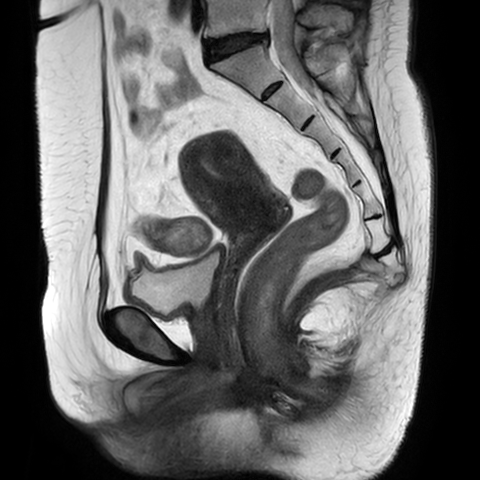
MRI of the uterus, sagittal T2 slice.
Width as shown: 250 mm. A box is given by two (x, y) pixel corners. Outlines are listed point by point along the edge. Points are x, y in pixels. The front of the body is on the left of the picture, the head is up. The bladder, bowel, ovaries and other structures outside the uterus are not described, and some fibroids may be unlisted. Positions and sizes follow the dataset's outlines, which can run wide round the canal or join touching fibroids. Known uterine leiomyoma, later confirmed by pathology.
Level: through the body of the uterus and its endometrium. Two fibroids are recorded on this image. Fibroid 1: 32 x 21 mm, submucosal, low in the posterior body, near the isthmus, T2 hypointense to the myometrium. Fibroid 2: 7 x 6 mm, in the posterior fundus.
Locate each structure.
Whole uterus: box (179, 131)-(290, 241).
The endometrium is seen at outline (201, 159) (204, 159) (205, 164) (210, 169) (213, 171) (221, 172) (223, 174) (223, 176) (220, 178) (218, 178) (216, 176) (211, 175) (208, 173) (203, 168).
Fibroid 1 lies at box (212, 179)-(267, 221).
Fibroid 2 is seen at box (217, 144)-(229, 156).